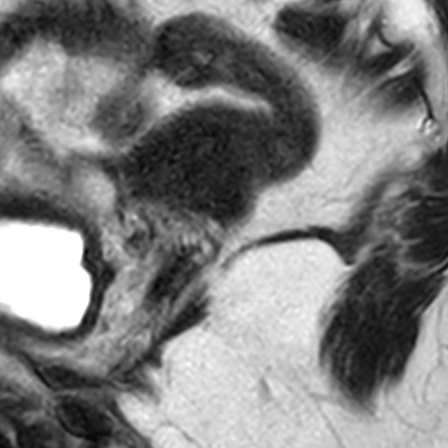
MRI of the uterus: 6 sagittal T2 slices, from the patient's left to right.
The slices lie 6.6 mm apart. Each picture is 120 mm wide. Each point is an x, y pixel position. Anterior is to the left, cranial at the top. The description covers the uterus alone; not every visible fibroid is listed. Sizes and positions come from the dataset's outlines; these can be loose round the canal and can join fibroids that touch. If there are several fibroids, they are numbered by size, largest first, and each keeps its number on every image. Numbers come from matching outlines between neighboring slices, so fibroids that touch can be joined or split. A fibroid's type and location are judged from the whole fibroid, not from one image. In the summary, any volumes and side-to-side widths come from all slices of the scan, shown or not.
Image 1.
Level: through the left lateral part of the uterus, away from the endometrium.
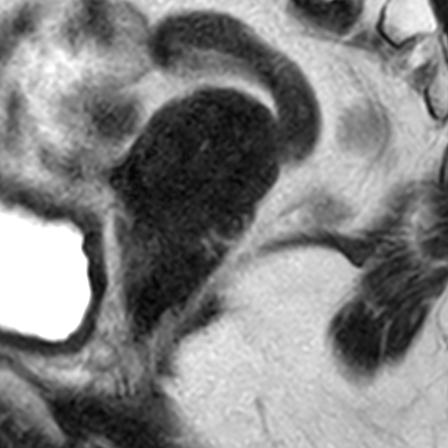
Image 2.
The plane lies through the edge of the endometrial canal. At least one leiomyoma is seen. Leiomyoma 3 at (127, 180): 1.2 x 0.8 cm, intramural/subserosal, in the anterior body just above the isthmus.
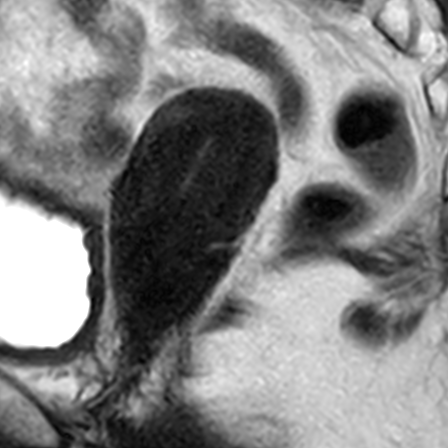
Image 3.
The plane lies through the myometrium, at the margin of the endometrial canal. At least one leiomyoma is seen. Leiomyoma 2 at (124, 200): 1.0 x 0.7 cm, intramural/subserosal, low in the anterior body, near the isthmus.
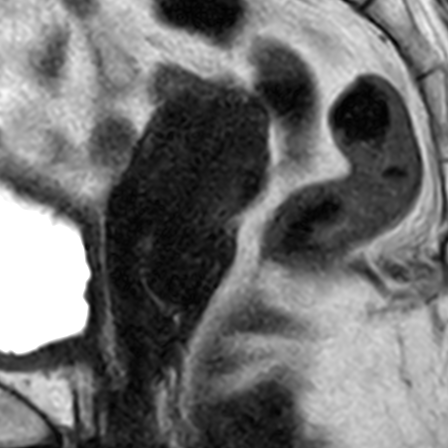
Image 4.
The plane lies through the cervix and its canal but beside the endometrium. At least one leiomyoma is seen. Leiomyoma 2 at (120, 199): 1.2 x 0.8 cm, intramural/subserosal, in the anterior body just above the isthmus, T2 hypointense to the myometrium.
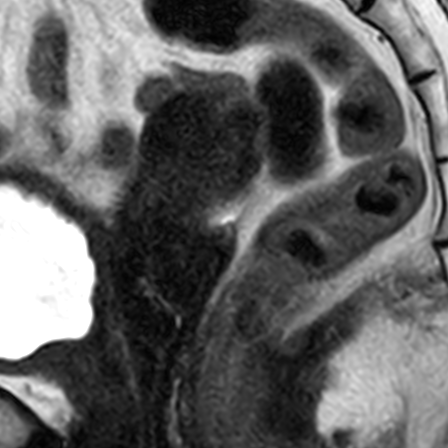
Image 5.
The plane lies through the endocervical canal, with the endometrium out of plane. One leiomyoma is recorded on this image. Leiomyoma 1 at (179, 122): 2.3 x 1.4 cm, intramural/subserosal, in the anterior fundus.
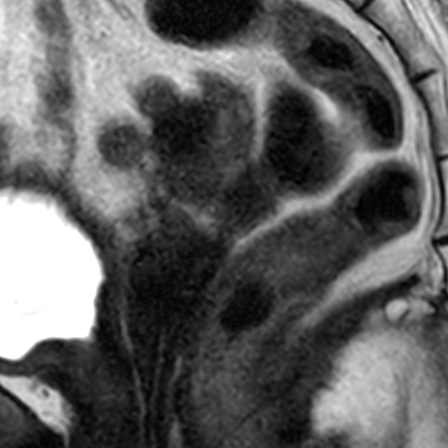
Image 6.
This image runs through the right lateral part of the uterus. At least one leiomyoma is seen. Leiomyoma 1 at (180, 125): 1.7 x 1.3 cm, intramural/subserosal, at the anterior fundus.
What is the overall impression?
- There are at least three leiomyomas.
- Leiomyoma 1, the largest (image 5): 2.3 x 1.4 cm, intramural/subserosal, at the anterior fundus.
- Leiomyoma 2 (image 4): 1.2 x 0.8 cm, intramural/subserosal, low in the anterior body, near the isthmus, T2 hypointense to the myometrium.
- Leiomyoma 3 (image 2): 1.2 x 0.8 cm, intramural/subserosal, low in the anterior body, near the isthmus.
- Pathology after surgery confirmed uterine fibroids.